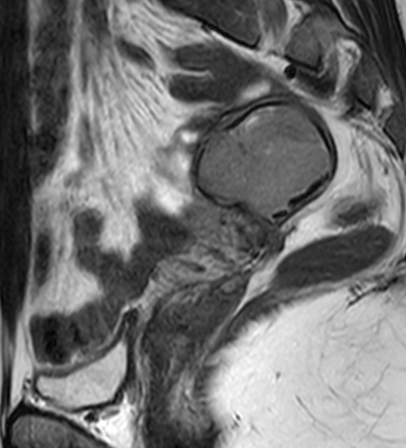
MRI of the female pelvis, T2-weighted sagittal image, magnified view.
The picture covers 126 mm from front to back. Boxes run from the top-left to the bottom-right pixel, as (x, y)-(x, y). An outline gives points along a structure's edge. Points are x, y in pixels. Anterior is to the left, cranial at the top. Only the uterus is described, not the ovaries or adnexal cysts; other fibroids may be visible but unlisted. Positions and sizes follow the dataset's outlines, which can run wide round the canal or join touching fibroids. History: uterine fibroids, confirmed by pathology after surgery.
This image runs through a fibroid, away from the endometrium. A 42 x 36 mm myoma is seen.
The myoma lies at box (196, 103)-(329, 220).